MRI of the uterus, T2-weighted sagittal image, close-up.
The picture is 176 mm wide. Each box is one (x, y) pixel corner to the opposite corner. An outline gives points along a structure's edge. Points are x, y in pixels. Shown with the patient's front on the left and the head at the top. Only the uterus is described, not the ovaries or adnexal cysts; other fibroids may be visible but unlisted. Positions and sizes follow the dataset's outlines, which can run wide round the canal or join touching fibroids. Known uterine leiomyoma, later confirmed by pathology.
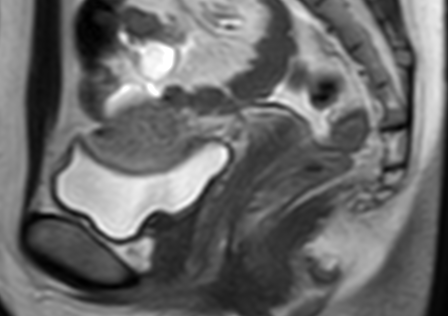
This image runs through the lateral part of the uterus. A 4 x 3 mm myoma is seen. This slice cuts it off-center.
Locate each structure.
Whole uterus: box (88, 102) to (189, 158).
The myoma is seen at box (94, 131) to (103, 137).